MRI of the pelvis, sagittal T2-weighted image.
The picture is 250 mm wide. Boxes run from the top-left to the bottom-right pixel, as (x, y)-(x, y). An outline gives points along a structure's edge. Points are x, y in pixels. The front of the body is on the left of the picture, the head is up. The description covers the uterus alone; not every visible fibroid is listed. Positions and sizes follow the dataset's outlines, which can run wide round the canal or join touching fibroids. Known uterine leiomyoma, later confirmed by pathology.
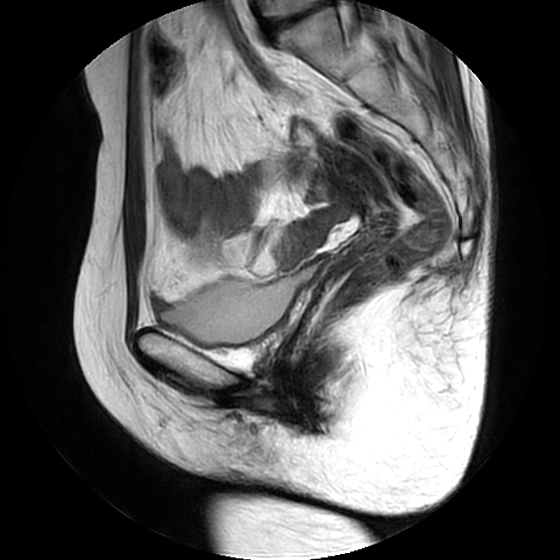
The slice passes through the lateral part of the uterus, away from the endometrium.
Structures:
- Whole uterus: box (325, 147)-(396, 221)